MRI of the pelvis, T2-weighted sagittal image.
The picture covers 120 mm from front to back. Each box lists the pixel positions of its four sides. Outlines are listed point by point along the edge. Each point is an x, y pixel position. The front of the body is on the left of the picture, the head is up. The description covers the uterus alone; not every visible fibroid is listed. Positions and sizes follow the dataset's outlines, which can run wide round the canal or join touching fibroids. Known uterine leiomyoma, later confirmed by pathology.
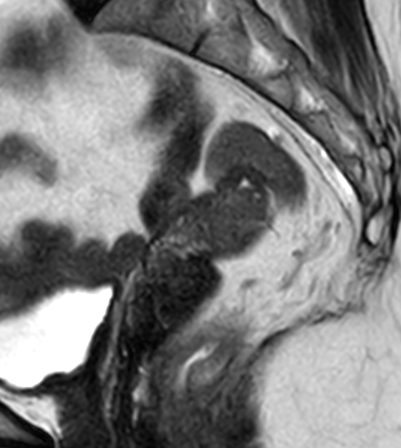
This image runs through the cervix and its canal but beside the endometrium.
[{"name": "whole uterus", "at": "outline (231, 185) (248, 186) (261, 196) (268, 206) (264, 228) (249, 246) (213, 253) (208, 258) (218, 281) (205, 301) (158, 341) (148, 359) (130, 362) (128, 301) (135, 269) (160, 233)"}, {"name": "endocervical canal", "at": "outline (156, 289) (156, 299) (158, 301) (158, 309) (160, 311) (160, 321) (166, 329) (161, 329) (155, 321) (155, 316) (153, 314) (153, 301) (155, 299) (155, 291)"}]